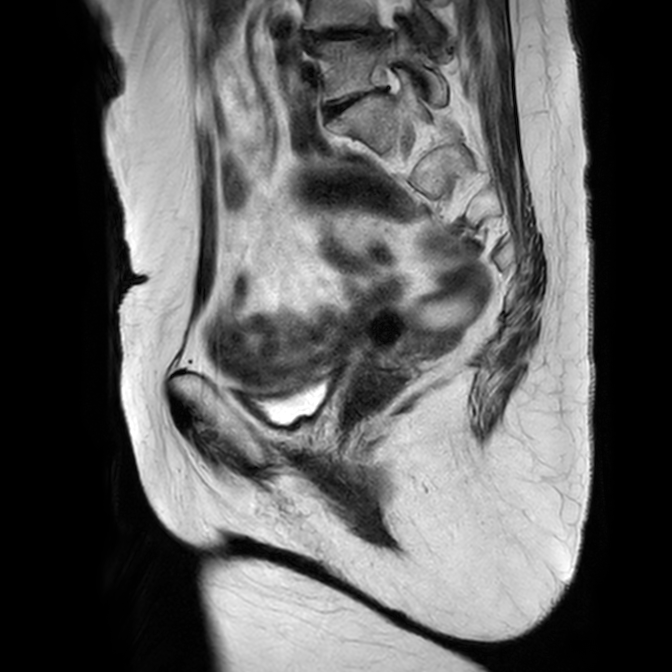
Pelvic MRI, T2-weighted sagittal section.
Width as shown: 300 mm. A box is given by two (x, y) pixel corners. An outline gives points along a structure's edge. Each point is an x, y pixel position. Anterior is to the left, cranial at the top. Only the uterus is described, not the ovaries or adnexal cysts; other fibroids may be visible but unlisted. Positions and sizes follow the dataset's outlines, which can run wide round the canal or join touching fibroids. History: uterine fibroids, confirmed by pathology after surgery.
This image runs through the myometrium, with the endometrium out of plane. There is a 2.0 x 1.8 cm subserosal fibroid at (385, 328). It is T2 hypointense to the myometrium.